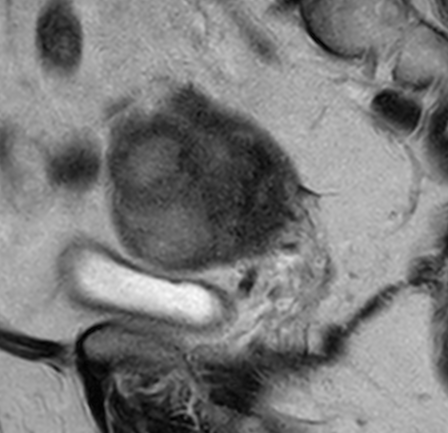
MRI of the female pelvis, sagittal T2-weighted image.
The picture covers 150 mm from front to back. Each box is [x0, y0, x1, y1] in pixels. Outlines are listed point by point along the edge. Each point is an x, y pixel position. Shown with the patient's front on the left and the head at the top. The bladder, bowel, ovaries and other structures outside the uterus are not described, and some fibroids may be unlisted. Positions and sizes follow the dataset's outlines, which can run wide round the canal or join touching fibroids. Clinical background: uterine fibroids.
The slice passes through the lateral part of the uterus, away from the endometrium. An intramural myoma measures 59 x 51 mm. It reaches the serosa. It has heterogeneous T2 signal.